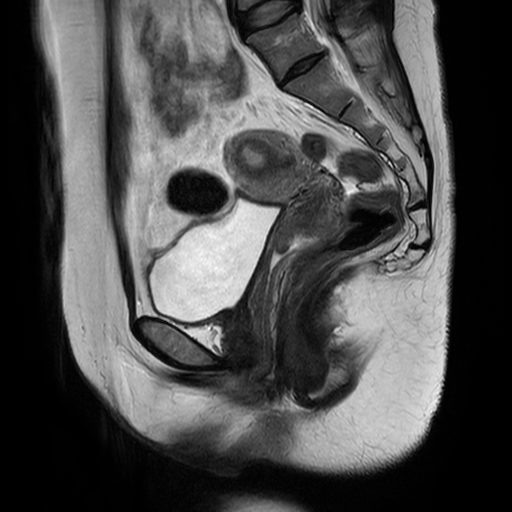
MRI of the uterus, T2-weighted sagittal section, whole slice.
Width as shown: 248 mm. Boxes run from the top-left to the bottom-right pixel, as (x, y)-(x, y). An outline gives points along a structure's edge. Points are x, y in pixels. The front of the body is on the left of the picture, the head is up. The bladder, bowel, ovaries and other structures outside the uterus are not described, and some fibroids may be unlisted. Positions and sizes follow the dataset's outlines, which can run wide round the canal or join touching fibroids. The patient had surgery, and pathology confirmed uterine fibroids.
Level: through the body of the uterus and its endometrium. There is an 8 x 6 mm intramural leiomyoma in the posterior uterine body.
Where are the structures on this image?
Uterus with any fibroids: box (223, 130)-(341, 251).
The endometrial canal occupies box (243, 147)-(265, 169).
The leiomyoma occupies box (282, 155)-(295, 167).